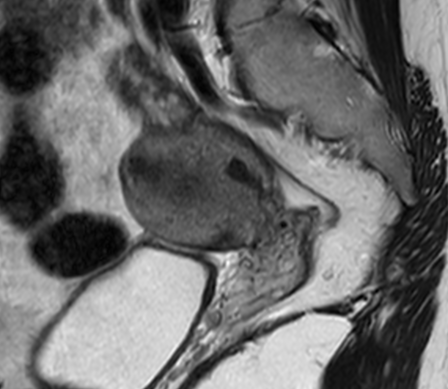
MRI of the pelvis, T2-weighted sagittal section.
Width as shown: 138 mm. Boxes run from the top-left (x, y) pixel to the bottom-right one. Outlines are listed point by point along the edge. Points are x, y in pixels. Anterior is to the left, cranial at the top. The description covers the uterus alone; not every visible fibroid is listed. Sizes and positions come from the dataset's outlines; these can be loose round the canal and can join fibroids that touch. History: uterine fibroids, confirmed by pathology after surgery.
This image runs through the lateral part of the uterus, away from the endometrium. At least two leiomyomas are seen. Leiomyoma 1: 11 x 5 mm, intramural. Leiomyoma 2: 6 x 6 mm, intramural.
The uterus with any fibroids occupies outline 195,124 238,131 274,170 283,214 271,235 195,247 150,231 131,213 121,175 128,146 146,131.
Leiomyoma 1 occupies box (129, 157) to (161, 180).
Leiomyoma 2 occupies box (228, 160) to (246, 177).